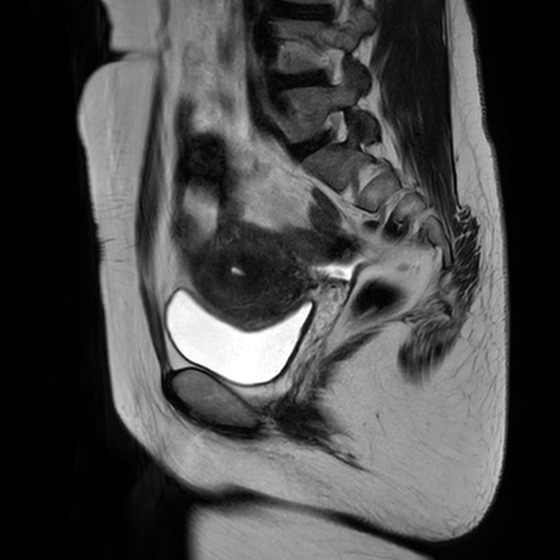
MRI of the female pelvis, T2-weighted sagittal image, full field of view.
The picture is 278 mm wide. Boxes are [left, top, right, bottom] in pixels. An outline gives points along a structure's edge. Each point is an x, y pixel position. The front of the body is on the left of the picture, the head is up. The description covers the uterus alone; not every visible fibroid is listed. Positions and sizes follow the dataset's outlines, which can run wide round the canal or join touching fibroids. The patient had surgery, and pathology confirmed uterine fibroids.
The slice passes through the edge of the endometrial canal.
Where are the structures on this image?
The whole uterus occupies outline 238,241 286,249 314,272 315,289 299,305 260,321 234,318 211,306 192,275 213,252.
Endometrial canal: box [230, 267, 245, 274].